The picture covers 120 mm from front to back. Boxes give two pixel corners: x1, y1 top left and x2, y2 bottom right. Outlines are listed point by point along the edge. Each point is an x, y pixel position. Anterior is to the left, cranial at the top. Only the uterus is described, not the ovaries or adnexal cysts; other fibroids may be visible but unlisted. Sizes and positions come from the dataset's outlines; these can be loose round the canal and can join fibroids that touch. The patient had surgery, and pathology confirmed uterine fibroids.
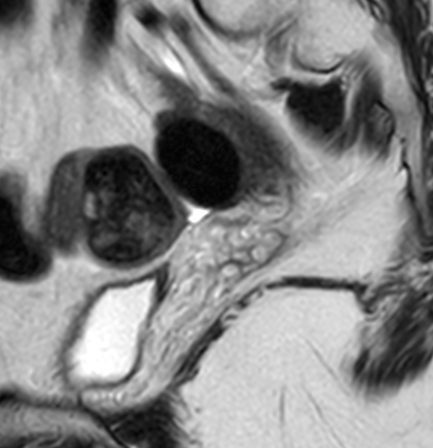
Pelvic MRI, T2-weighted sagittal image.
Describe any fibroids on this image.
An intramural/subserosal myoma at (201, 162) measures 2.9 x 2.1 cm. It bulges the serosal contour. It is hypointense to the myometrium on T2.
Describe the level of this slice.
This image runs through the lateral part of the uterus, away from the endometrium.
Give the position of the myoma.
Box x1=154 y1=118 x2=241 y2=209.